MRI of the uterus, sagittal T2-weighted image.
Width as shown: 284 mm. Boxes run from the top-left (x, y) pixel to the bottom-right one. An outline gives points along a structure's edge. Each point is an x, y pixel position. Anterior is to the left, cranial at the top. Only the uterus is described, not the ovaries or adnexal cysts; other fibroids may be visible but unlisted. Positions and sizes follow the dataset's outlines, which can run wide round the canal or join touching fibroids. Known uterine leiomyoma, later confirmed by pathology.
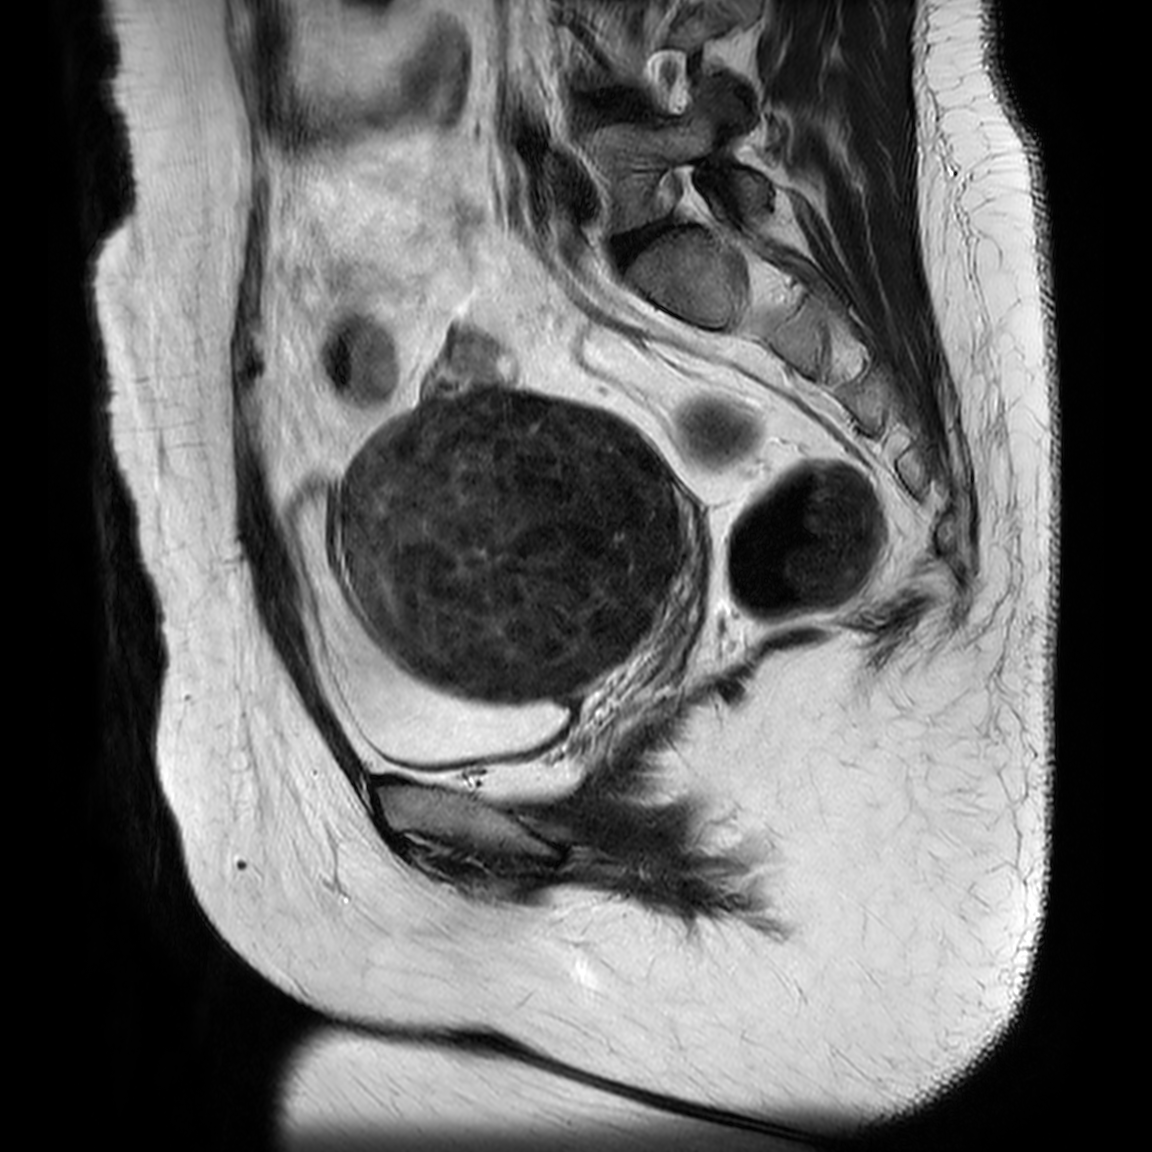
Level: through fibroid tissue at the edge of the uterus. A fibroid measures 8.6 x 7.8 cm. It is T2 hypointense to the myometrium.